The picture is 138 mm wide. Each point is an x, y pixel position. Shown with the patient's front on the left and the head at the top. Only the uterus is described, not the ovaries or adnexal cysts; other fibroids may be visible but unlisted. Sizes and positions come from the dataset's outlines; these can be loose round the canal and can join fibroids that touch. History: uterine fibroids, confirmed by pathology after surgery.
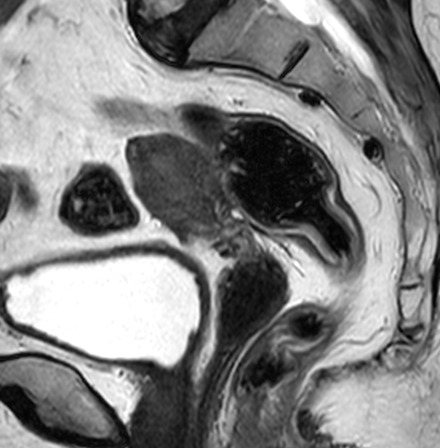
MRI of the female pelvis, T2-weighted sagittal image, cropped.
This image runs through the lateral part of the uterus.
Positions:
- Myometrium: (176, 181)